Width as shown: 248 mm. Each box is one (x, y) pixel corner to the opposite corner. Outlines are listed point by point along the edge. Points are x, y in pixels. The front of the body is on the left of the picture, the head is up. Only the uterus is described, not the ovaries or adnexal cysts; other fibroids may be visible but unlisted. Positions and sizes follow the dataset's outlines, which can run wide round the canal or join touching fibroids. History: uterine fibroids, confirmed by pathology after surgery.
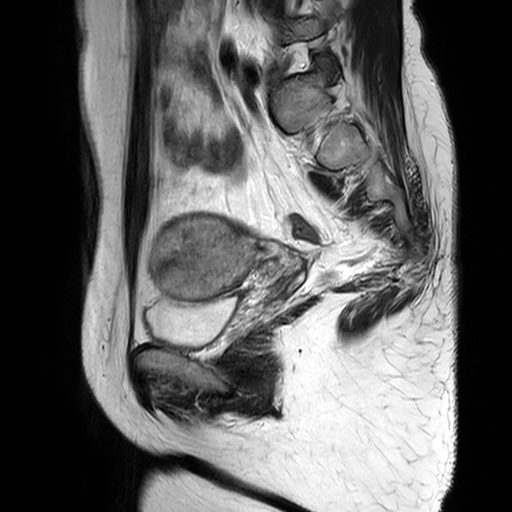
MRI of the female pelvis, sagittal T2-weighted image, whole slice.
This image runs through the lateral part of the uterus.
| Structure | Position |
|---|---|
| uterus | outline 200,213 245,231 256,243 256,253 238,283 223,293 197,299 168,295 151,279 154,240 171,223 |